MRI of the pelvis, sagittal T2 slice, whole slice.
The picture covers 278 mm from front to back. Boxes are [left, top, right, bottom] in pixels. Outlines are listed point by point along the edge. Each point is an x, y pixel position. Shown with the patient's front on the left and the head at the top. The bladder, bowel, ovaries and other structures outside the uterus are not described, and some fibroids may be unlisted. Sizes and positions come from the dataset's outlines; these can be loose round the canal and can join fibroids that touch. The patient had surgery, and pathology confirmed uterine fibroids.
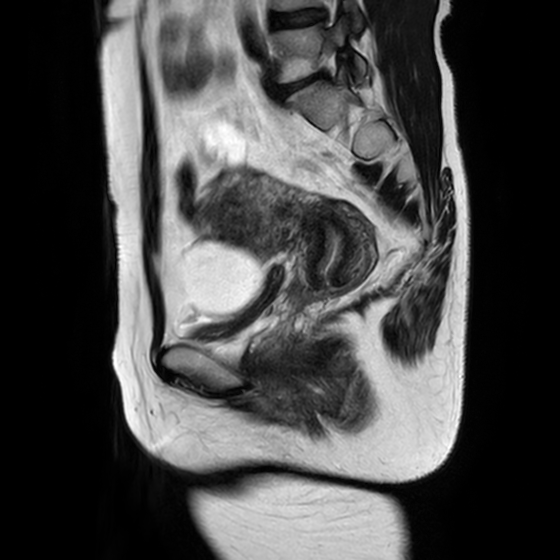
The slice passes through the endocervical canal, with the endometrium out of plane.
[{"name": "uterus", "at": "outline 234,169 261,173 302,193 351,205 370,221 376,234 370,267 344,286 312,292 300,281 297,241 259,262 246,248 198,235 195,214 206,190"}, {"name": "endocervical canal", "at": "outline 326,223 341,232 342,248 338,262 331,272 333,282 332,285 330,287 321,288 320,286 322,284 322,279 318,273 318,263 326,250"}]